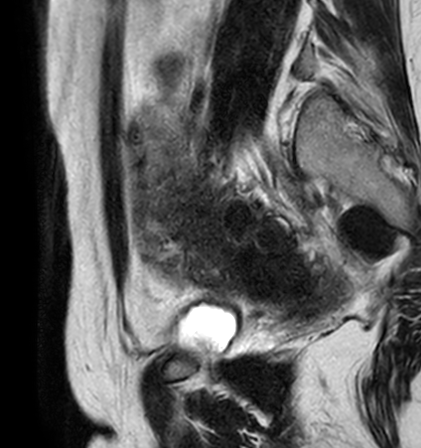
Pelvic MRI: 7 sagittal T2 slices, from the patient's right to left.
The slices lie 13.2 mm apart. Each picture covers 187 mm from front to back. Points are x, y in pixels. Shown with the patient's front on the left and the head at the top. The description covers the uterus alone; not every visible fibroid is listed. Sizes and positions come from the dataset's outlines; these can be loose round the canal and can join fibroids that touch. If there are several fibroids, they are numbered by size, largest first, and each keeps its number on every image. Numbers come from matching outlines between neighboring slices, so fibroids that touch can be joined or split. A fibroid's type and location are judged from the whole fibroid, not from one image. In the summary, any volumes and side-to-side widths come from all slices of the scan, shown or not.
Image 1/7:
The slice passes through the right lateral part of the uterus, away from the endometrium. This slice shows at least two myomas. Myoma 3 at (237, 219): 18 x 14 mm, intramural, in the right lateral uterine body. Myoma 5 at (271, 234): 14 x 13 mm, intramural, low in the posterior body, near the isthmus. Both are hypointense to the myometrium on T2.
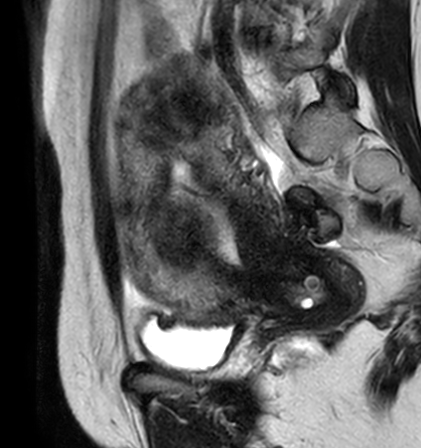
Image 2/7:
This image runs along the endocervical canal and up the endometrial canal. Two myomas are recorded on this image. Myoma 1 at (180, 231): 29 x 28 mm, in the left lateral body. Myoma 2 at (181, 114): 28 x 24 mm, in the posterior body, T2 hypointense to the myometrium. There are nabothian cysts, up to 7 mm.
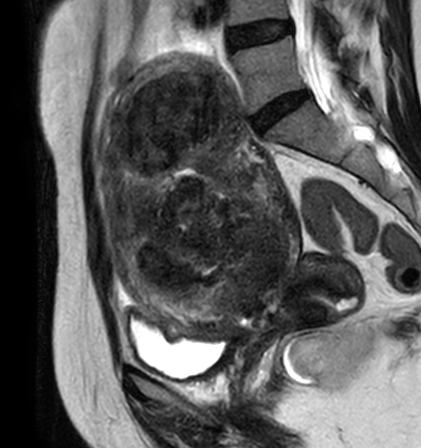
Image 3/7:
The slice passes along the endocervical canal and up the endometrial canal. At least two myomas are seen. Myoma 1 at (197, 236): 72 x 52 mm, intramural/subserosal, in the left lateral body. Myoma 2 at (166, 116): 54 x 37 mm, in the posterior uterine body, T2 hypointense to the myometrium. A 10 mm nabothian cyst is seen.
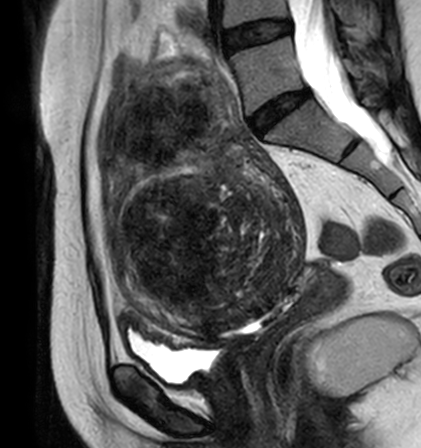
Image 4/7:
Level: through the left lateral part of the uterus. This slice shows at least two myomas. Myoma 1 at (196, 239): 71 x 63 mm, intramural/subserosal, in the left lateral uterine body, heterogeneous T2 signal. Myoma 2 at (153, 130): 46 x 34 mm, in the posterior body, T2 hypointense to the myometrium.
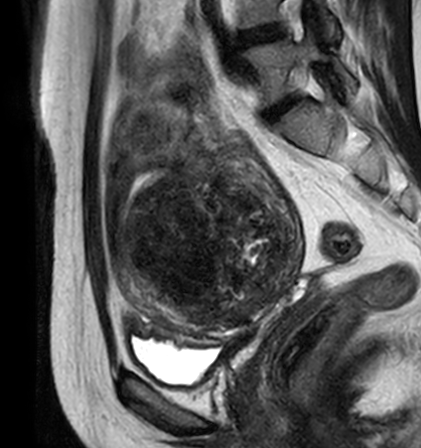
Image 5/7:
Level: through the left lateral part of the uterus, away from the endometrium. Three myomas are recorded on this image. Myoma 1 at (208, 244): 79 x 76 mm, intramural/subserosal, in the left lateral body, heterogeneous T2 signal. Myoma 2 at (151, 125): 29 x 20 mm, in the posterior body. Myoma 4 at (186, 93): 16 x 13 mm, intramural, in the posterior uterine body, T2 hypointense to the myometrium. Myoma 1 lies mostly within the myometrium and has a subserosal part.
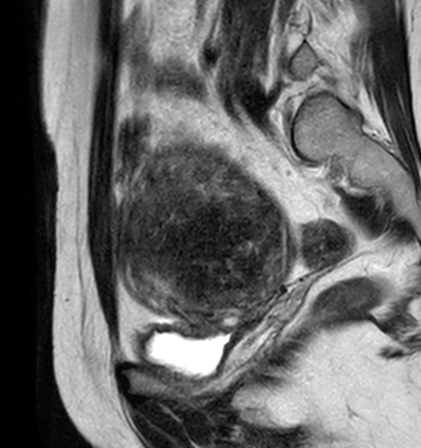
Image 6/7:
The slice passes through a fibroid, away from the endometrium. At least one myoma is seen. Myoma 1 at (197, 231): 81 x 73 mm, intramural/subserosal, in the left lateral uterine body, heterogeneous T2 signal.
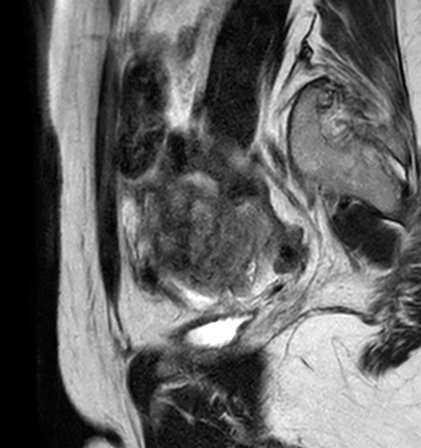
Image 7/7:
The slice passes through a fibroid, away from the endometrium. One myoma is recorded on this image. Myoma 1 at (200, 239): 61 x 42 mm, intramural/subserosal, in the left lateral body, heterogeneous T2 signal.
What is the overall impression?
- With any fibroids the uterus measures about 143 x 99 x 92 mm (two sagittal diameters x width) and 600 mL.
- There are at least five myomas.
- Myoma 1, the largest (image 5): 79 x 76 x 73 mm, intramural/subserosal, in the left lateral uterine body, heterogeneous T2 signal.
- Myoma 2 (image 3): 54 x 37 x 46 mm, in the posterior uterine body, T2 hypointense to the myometrium.
- Myoma 3 (image 1): 18 x 14 mm, intramural, in the right lateral uterine body, T2 hypointense to the myometrium.
- The myomas together take up about 264 mL.
- Nabothian cysts are present, up to 10 mm.